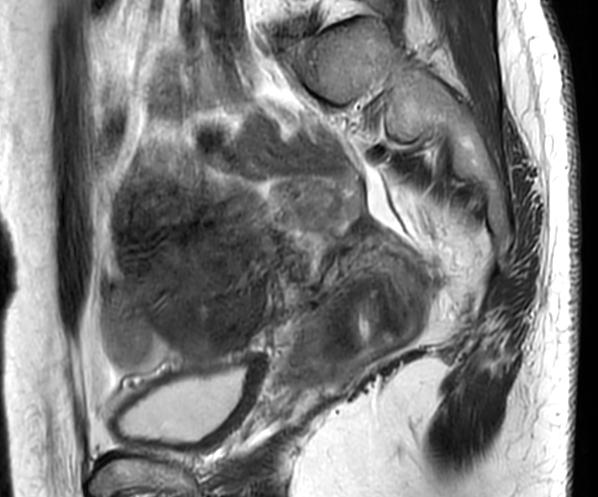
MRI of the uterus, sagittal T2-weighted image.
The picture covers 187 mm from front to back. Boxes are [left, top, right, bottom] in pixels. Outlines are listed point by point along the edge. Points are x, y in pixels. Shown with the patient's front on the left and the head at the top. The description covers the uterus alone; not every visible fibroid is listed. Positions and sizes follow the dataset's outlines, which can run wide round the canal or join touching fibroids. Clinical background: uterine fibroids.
This image runs through the endocervical canal, with the endometrium out of plane. There is a 6.4 x 4.1 cm subserosal fibroid. It is mostly exophytic. It is hypointense to the myometrium on T2. At least two nabothian cysts are seen, the largest 5 mm.